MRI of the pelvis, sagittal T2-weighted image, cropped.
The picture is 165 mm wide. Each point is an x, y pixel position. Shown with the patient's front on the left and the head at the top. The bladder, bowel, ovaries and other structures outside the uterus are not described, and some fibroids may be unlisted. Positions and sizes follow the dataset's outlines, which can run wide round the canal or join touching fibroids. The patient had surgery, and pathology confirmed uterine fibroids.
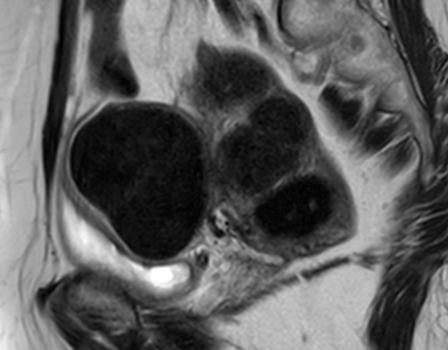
This image runs through the lateral part of the uterus. Four leiomyomas are recorded on this image. Leiomyoma 1: 6.1 x 5.0 cm, intramural/subserosal. Leiomyoma 2: 4.2 x 2.9 cm, intramural, reaching the serosa. Leiomyoma 3: 3.3 x 2.3 cm, intramural. Leiomyoma 4: 2.5 x 1.8 cm. All are hypointense to the myometrium on T2. Leiomyoma 1 bulges the serosal contour.
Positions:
- Myometrium: (216, 122)
- Leiomyoma 1: (143, 167)
- Leiomyoma 2: (254, 159)
- Leiomyoma 3: (304, 207)
- Leiomyoma 4: (235, 78)